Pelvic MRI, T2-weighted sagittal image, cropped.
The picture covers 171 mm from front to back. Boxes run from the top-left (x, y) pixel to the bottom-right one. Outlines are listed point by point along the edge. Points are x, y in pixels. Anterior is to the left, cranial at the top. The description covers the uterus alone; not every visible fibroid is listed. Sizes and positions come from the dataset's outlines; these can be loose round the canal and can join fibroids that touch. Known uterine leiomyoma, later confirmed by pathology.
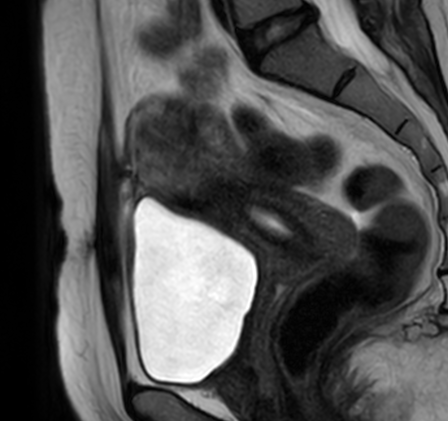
Level: through the endocervical canal and the edge of the endometrial canal. Three fibroids are recorded on this image. Fibroid 1: 21 x 17 mm, intramural, reaching the serosa, T2 hypointense to the myometrium. Fibroid 2: 16 x 13 mm, intramural. Fibroid 3: 16 x 10 mm, intramural/subserosal, in the posterior body.
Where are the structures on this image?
The uterus lies at outline 163,94 217,107 242,157 256,172 351,221 352,248 317,272 278,281 265,253 237,227 150,188 131,165 127,122 139,99.
Endocervical canal: box (245, 207) to (296, 238).
The endometrial canal lies at outline 148,126 151,126 153,129 155,129 163,137 169,140 170,143 164,138 160,138 156,134 152,133 150,130.
Fibroid 1 lies at box (195, 177) to (248, 217).
Fibroid 2 is seen at box (310, 209) to (348, 246).
Fibroid 3 lies at box (196, 105) to (224, 143).